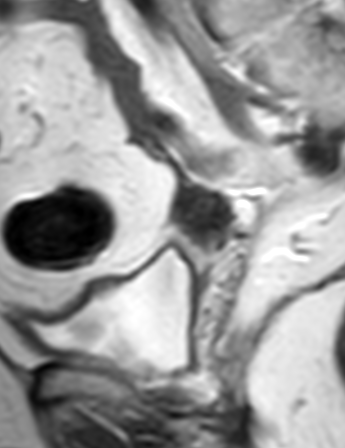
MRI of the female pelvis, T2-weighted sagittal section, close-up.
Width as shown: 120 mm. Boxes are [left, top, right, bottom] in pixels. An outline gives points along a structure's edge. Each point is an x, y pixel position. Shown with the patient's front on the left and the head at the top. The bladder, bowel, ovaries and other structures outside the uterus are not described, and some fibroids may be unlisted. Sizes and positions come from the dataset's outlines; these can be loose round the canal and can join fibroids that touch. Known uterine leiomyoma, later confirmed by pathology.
Findings: The plane lies through a fibroid, away from the endometrium. There is a 20 x 14 mm fibroid.
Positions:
- Fibroid: outline 190,190 201,190 219,196 228,205 230,219 214,226 194,226 185,221 176,210 181,196
Impression: Uterine fibroid, 20 x 14 mm in this plane.